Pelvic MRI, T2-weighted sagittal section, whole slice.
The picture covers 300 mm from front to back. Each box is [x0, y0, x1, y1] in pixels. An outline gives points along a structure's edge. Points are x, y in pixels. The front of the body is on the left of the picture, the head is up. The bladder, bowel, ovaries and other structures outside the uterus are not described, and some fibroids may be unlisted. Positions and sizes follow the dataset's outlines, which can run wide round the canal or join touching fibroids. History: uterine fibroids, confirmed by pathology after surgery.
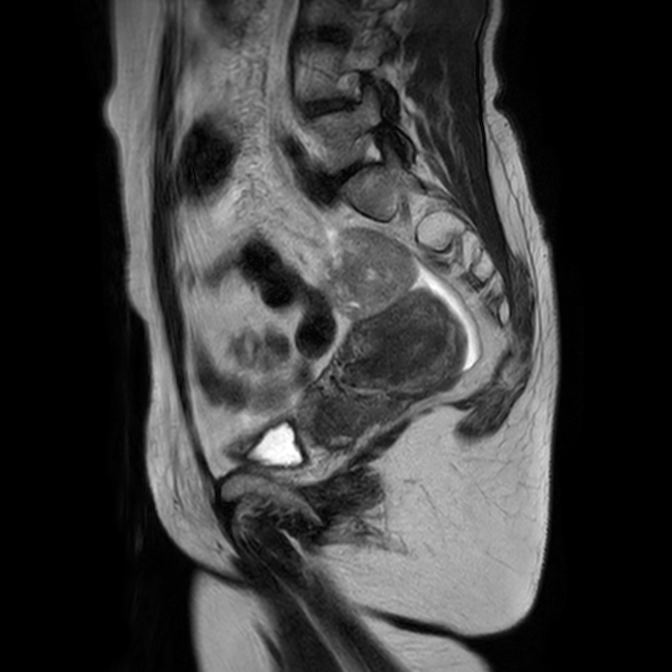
Findings: The slice passes through the lateral part of the uterus. There is a 44 x 42 mm subserosal myoma. More than half of it projects beyond the myometrium. It has intermediate T2 signal.
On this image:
- Whole uterus: outline 347,227 378,233 413,253 418,279 410,289 427,289 447,301 464,329 466,353 457,375 421,397 367,397 368,427 357,438 341,437 320,448 303,434 298,407 307,386 329,366 354,323 332,306 325,290 334,237
- Myoma: outline 347,227 397,242 413,253 418,268 418,279 397,305 363,321 341,315 325,290 334,237
Impression: Subserosal uterine myoma, 44 x 42 mm in this plane.